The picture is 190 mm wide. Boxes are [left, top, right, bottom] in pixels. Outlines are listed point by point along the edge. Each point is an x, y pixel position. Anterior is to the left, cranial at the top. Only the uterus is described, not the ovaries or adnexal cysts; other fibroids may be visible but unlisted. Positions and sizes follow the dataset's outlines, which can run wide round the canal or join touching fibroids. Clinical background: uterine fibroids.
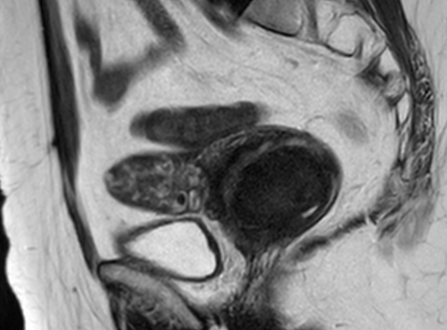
MRI of the uterus, T2-weighted sagittal section, cropped.
This image runs through the lateral part of the uterus. A leiomyoma measures 44 x 34 mm. It is hypointense to the myometrium on T2.
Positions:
- Whole uterus: outline 186,150 211,168 213,195 203,213 158,212 128,205 110,193 105,172 119,162 137,154
- Leiomyoma: outline 286,146 300,146 312,154 330,178 328,199 296,226 248,228 234,215 231,200 238,172 262,154